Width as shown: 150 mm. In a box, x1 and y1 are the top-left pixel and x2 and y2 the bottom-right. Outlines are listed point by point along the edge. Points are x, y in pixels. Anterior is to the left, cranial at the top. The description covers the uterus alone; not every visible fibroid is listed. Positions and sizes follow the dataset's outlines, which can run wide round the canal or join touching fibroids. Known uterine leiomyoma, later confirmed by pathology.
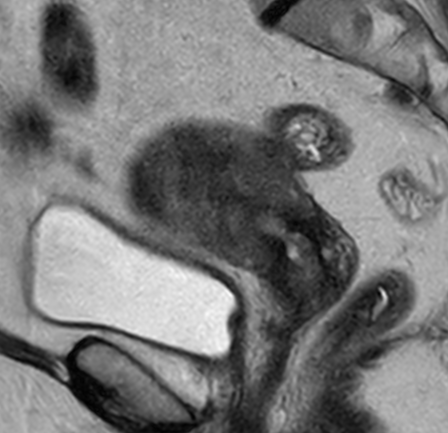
Pelvic MRI, sagittal T2 slice.
Level: through the cervix and its canal but beside the endometrium. A 3.7 x 3.1 cm myoma is seen. It is T2 isointense to the myometrium. There is a nabothian cyst of 5 mm.
The uterus with any fibroids is seen at outline 200,118 259,130 287,147 344,252 340,286 288,311 259,276 127,210 119,178 132,147 170,119.
Endocervical canal: outline 263,212 279,218 287,231 294,232 296,236 299,234 308,242 316,263 322,267 320,272 311,279 304,275 294,262 294,259 299,256 298,248 295,246 288,255 286,243 278,235 263,230 256,223 259,215.
The myoma is seen at outline 183,138 204,139 232,156 234,208 223,219 215,242 208,243 198,227 159,212 147,188 146,176 156,155.
The nabothian cyst occupies box x1=289 y1=247 x2=298 y2=259.